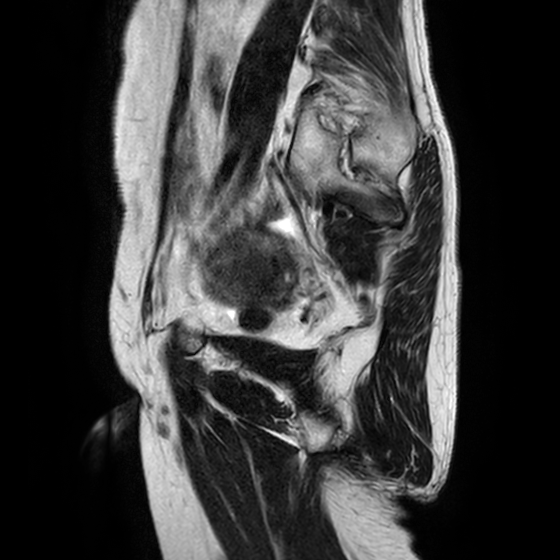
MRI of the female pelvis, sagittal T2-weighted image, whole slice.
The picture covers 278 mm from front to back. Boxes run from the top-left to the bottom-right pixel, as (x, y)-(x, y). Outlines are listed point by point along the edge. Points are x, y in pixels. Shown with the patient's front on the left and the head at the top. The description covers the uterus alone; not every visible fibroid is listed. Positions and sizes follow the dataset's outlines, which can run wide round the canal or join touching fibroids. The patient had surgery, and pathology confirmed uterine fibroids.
Findings: The plane lies through the lateral part of the uterus, away from the endometrium. A 17 x 13 mm intramural/subserosal myoma is seen. On T2 it is hypointense relative to the myometrium.
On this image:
- Uterus: box (200, 227)-(297, 333)
- Myoma: box (238, 308)-(271, 331)
Impression: Intramural/subserosal uterine myoma, 17 x 13 mm in this plane.